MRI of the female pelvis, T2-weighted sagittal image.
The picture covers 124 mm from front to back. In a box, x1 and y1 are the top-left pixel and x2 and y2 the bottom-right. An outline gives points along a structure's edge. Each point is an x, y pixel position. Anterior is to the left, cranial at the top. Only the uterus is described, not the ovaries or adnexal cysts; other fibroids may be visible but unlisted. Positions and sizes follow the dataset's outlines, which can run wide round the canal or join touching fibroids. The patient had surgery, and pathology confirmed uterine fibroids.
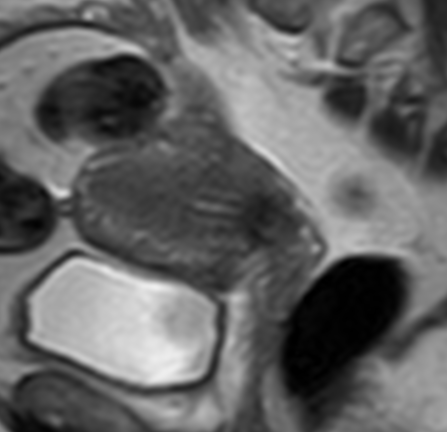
Level: through the edge of the endometrial canal. There is an 8 x 6 mm leiomyoma at (223, 274). There are nabothian cysts, up to 3 mm.